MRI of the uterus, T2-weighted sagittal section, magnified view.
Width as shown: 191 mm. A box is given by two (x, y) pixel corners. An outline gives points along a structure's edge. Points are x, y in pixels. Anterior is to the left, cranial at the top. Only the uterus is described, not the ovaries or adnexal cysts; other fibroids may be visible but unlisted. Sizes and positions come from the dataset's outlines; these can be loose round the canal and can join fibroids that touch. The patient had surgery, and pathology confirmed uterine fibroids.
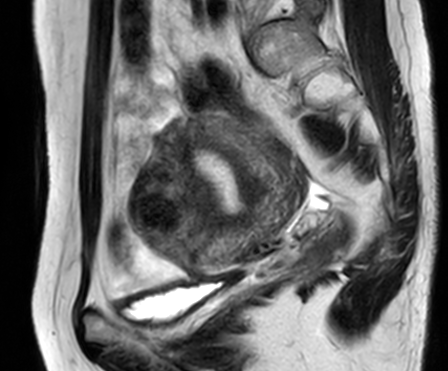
Level: through the body of the uterus and its endometrium. At least two myomas are seen. Myoma 1: 22 x 20 mm, intramural, at the anterior fundus, T2 hypointense to the myometrium. Myoma 2: 12 x 12 mm, in the anterior fundus. Myoma 1 lies 14 mm from the endometrium. The endometrium is about 9 mm thick on this image.
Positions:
- Uterus (part 1): outline (209, 115) (263, 128) (300, 164) (307, 194) (262, 251) (229, 266) (190, 270) (139, 240) (129, 222) (128, 205) (155, 134) (175, 118)
- Uterus (part 2): outline (340, 221) (346, 221) (352, 226) (353, 237) (351, 243) (329, 259) (318, 263) (307, 263) (305, 254) (330, 227)
- Endometrial canal: outline (197, 150) (214, 150) (229, 161) (244, 209) (229, 214) (217, 205) (213, 182) (199, 175) (193, 162) (192, 155)
- Myoma 1: outline (148, 190) (166, 192) (182, 203) (183, 216) (176, 232) (170, 234) (142, 226) (137, 205) (139, 197)
- Myoma 2: outline (158, 159) (168, 159) (175, 165) (175, 176) (171, 182) (159, 184) (153, 178) (151, 165)